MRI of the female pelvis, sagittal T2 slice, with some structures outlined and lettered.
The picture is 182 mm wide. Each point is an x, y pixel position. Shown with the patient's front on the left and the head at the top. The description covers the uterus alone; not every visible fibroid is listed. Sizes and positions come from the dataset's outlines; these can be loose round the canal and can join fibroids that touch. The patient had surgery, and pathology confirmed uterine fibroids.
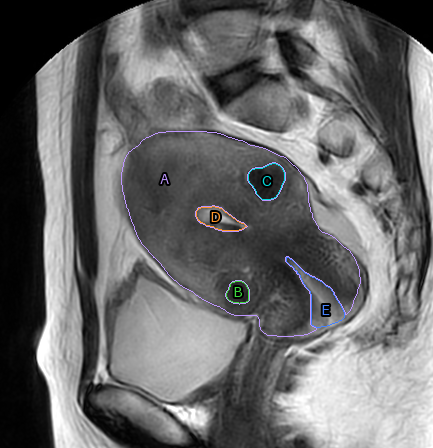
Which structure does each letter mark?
A: myometrium and cervical stroma
B: fibroid 2
C: fibroid 1
D: endometrial canal
E: endocervical canal
Level: through the endometrial and endocervical canals. The uterus is anteverted. At least two fibroids are seen. Fibroid 1 at (267, 181): 16 x 16 mm, intramural, in the posterior body. Fibroid 2 at (238, 292): 11 x 10 mm, intramural, low in the anterior body, near the isthmus. Both are hypointense to the myometrium on T2.